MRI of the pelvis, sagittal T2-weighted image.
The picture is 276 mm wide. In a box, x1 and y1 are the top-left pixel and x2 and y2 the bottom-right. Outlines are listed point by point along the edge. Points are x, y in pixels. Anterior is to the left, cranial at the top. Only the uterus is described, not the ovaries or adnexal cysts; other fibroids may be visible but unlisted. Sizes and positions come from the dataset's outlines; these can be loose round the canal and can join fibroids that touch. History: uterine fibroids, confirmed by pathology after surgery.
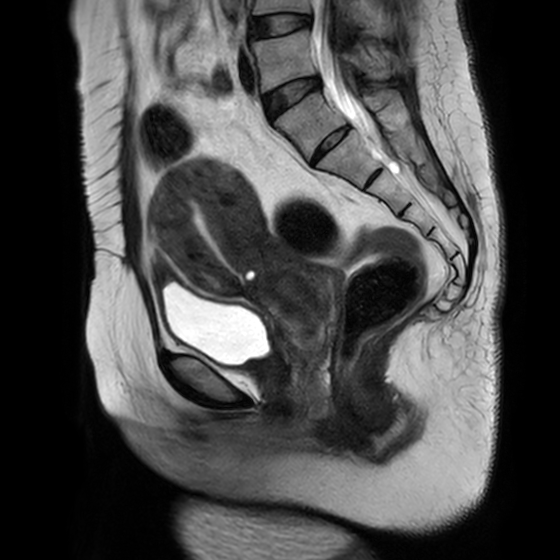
The slice passes through the body of the uterus and its endometrium. A 9 x 8 mm intramural fibroid is seen high in the posterior body, near the fundus. The endometrium is about 5 mm thick on this image. There is a nabothian cyst of 5 mm.
[{"name": "uterus with any fibroids", "at": "outline 195,156 214,158 241,171 254,187 271,234 325,276 330,310 314,349 306,352 289,342 280,322 246,298 213,295 192,285 150,238 145,222 156,181 166,169"}, {"name": "endometrial canal", "at": "outline 191,199 198,206 211,239 216,243 226,262 234,271 241,274 243,283 238,275 217,259 210,245 201,236 197,225 192,220 194,210 190,206"}, {"name": "fibroid", "at": "box x1=221 y1=192 x2=238 y2=206"}, {"name": "nabothian cyst", "at": "box x1=246 y1=271 x2=255 y2=280"}]